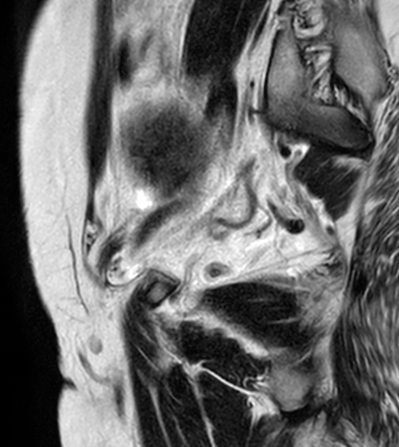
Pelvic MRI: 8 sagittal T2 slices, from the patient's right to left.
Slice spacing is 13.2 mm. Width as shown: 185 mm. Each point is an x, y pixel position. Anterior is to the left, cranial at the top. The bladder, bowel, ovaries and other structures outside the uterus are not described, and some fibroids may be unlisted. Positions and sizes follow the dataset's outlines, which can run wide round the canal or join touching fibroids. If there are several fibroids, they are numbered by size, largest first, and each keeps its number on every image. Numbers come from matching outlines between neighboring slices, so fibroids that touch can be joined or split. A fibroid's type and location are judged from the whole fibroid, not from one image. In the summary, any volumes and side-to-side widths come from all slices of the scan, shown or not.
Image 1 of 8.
The plane lies through the right lateral part of the uterus, away from the endometrium. At least one myoma is seen. Myoma 1 at (170, 144): 33 x 29 mm, in the anterior body and fundus.
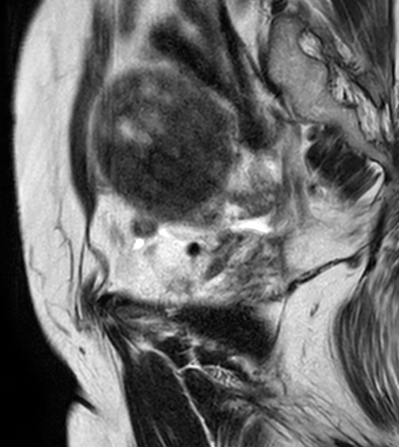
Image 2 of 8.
This image runs through the right lateral part of the uterus, away from the endometrium. One myoma is recorded on this image. Myoma 1 at (159, 147): 64 x 50 mm, intramural, in the anterior body and fundus, reaching the serosa.
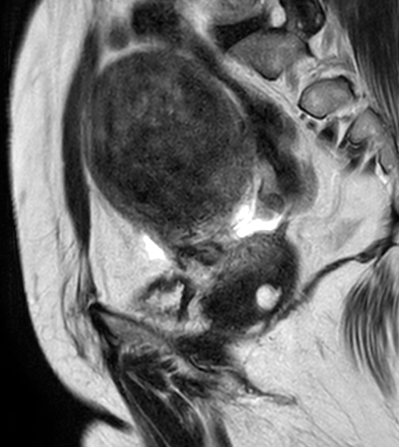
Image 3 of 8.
This image runs through the right lateral part of the uterus. At least one myoma is seen. Myoma 1 at (169, 148): 77 x 64 mm, intramural, in the anterior body and fundus. A 13 mm nabothian cyst is seen.
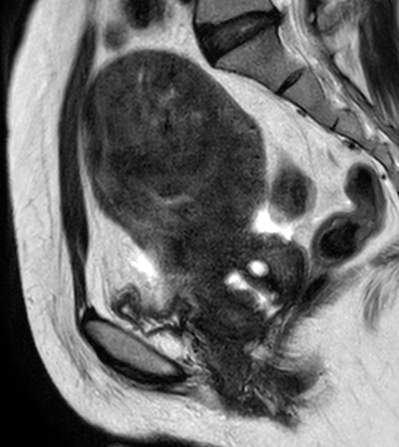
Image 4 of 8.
The slice passes through the cervix and its canal but beside the endometrium. One myoma is recorded on this image. Myoma 1 at (164, 152): 81 x 64 mm, intramural, in the anterior body and fundus. There is a nabothian cyst of 10 mm.
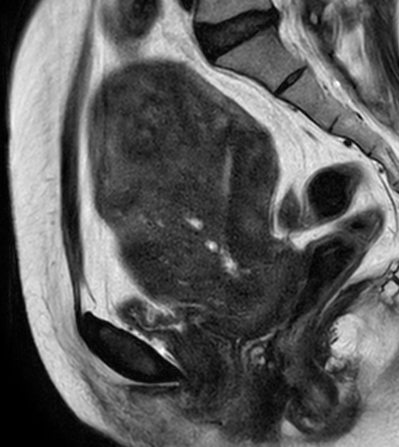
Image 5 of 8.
Level: through the endometrial canal. This slice shows at least seven myomas. Myoma 1 at (146, 122): 35 x 23 mm, in the anterior body and fundus. Myoma 2 at (158, 264): 36 x 28 mm, intramural/subserosal, in the anterior uterine body. Myoma 4 at (113, 198): 24 x 18 mm, T2 isointense to the myometrium. Myoma 5 at (190, 205): 34 x 30 mm, in the anterior body, T2 isointense to the myometrium. Myoma 10 at (167, 82): 26 x 11 mm, intramural, in the fundus. Myoma 11 at (259, 171): 18 x 12 mm, intramural, in the posterior body just below the fundus. Myoma 13 at (121, 88): 15 x 8 mm, intramural, T2 isointense to the myometrium.
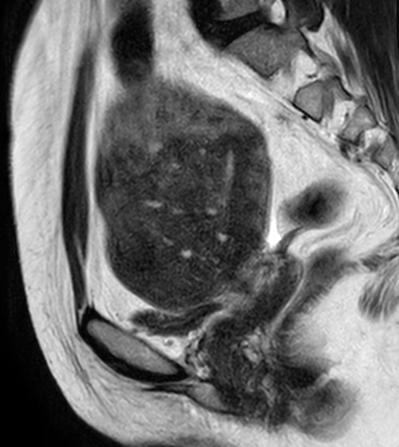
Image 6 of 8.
The plane lies through the endometrial canal. This slice shows at least three myomas. Myoma 2 at (168, 254): 55 x 47 mm, intramural/subserosal, in the anterior uterine body. Myoma 4 at (125, 158): 26 x 21 mm, intramural, T2 isointense to the myometrium. Myoma 8 at (179, 169): 26 x 24 mm, intramural, in the anterior body just below the fundus, T2 isointense to the myometrium.
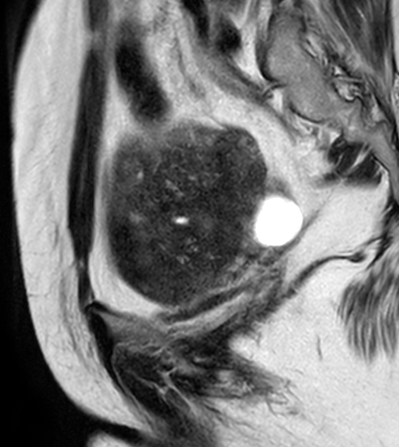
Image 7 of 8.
The plane lies through the left lateral part of the uterus, away from the endometrium. Five myomas are recorded on this image. Myoma 3 at (240, 157): 29 x 22 mm, intramural/subserosal, high in the left lateral body, near the fundus, heterogeneous T2 signal. Myoma 6 at (121, 233): 17 x 13 mm, low in the anterior body, near the isthmus, T2 hypointense to the myometrium. Myoma 7 at (182, 228): 39 x 19 mm, in the left lateral body just above the isthmus, T2 isointense to the myometrium. Myoma 9 at (149, 273): 30 x 18 mm, intramural/subserosal, low in the anterior body, near the isthmus. Myoma 12 at (129, 173): 15 x 12 mm, intramural.
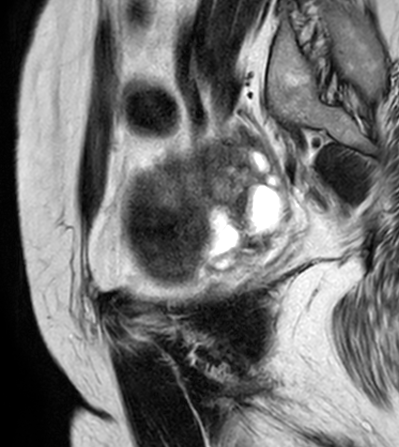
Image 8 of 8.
The plane lies through the left lateral part of the uterus.
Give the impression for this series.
At least 18 myomas are recorded. Myoma 1, the largest (image 4): 81 x 64 x 59 mm, intramural, in the anterior body and fundus. Myoma 2 (image 6): 55 x 47 mm, intramural/subserosal, in the anterior uterine body. The myomas together take up about 228 mL. Nabothian cysts are present, up to 13 mm.